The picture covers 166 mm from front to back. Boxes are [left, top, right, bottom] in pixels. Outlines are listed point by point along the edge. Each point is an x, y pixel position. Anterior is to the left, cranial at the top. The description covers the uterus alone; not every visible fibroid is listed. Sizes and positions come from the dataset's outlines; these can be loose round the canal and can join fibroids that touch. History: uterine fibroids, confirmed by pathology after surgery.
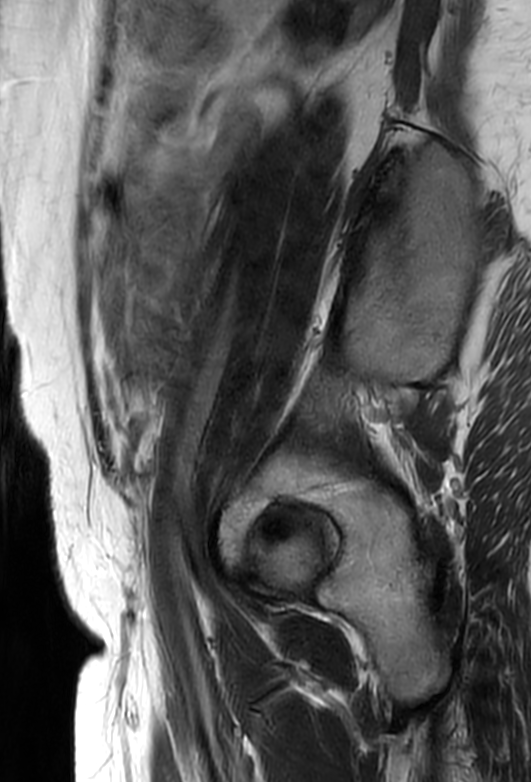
MRI of the pelvis, sagittal T2 slice, magnified view.
Level: through the lateral part of the uterus, away from the endometrium.
The uterus with any fibroids lies at box [101, 184, 216, 395].